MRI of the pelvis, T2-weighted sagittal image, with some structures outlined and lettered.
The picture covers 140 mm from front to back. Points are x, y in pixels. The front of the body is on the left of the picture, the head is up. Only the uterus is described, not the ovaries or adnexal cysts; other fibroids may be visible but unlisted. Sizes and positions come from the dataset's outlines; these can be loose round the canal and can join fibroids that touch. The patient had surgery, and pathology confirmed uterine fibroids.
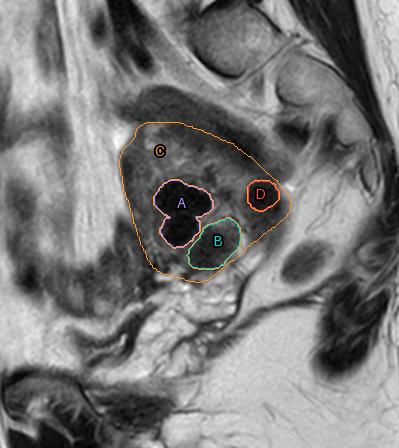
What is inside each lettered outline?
A: fibroid 1
B: fibroid 2
C: myometrium
D: fibroid 3
Level: through the lateral part of the uterus, away from the endometrium. At least three fibroids are seen. Fibroid 1 at (182, 203): 24 x 21 mm, intramural. Fibroid 2 at (218, 241): 22 x 14 mm, intramural. Fibroid 3 at (261, 194): 12 x 11 mm. All are T2 hypointense to the myometrium.